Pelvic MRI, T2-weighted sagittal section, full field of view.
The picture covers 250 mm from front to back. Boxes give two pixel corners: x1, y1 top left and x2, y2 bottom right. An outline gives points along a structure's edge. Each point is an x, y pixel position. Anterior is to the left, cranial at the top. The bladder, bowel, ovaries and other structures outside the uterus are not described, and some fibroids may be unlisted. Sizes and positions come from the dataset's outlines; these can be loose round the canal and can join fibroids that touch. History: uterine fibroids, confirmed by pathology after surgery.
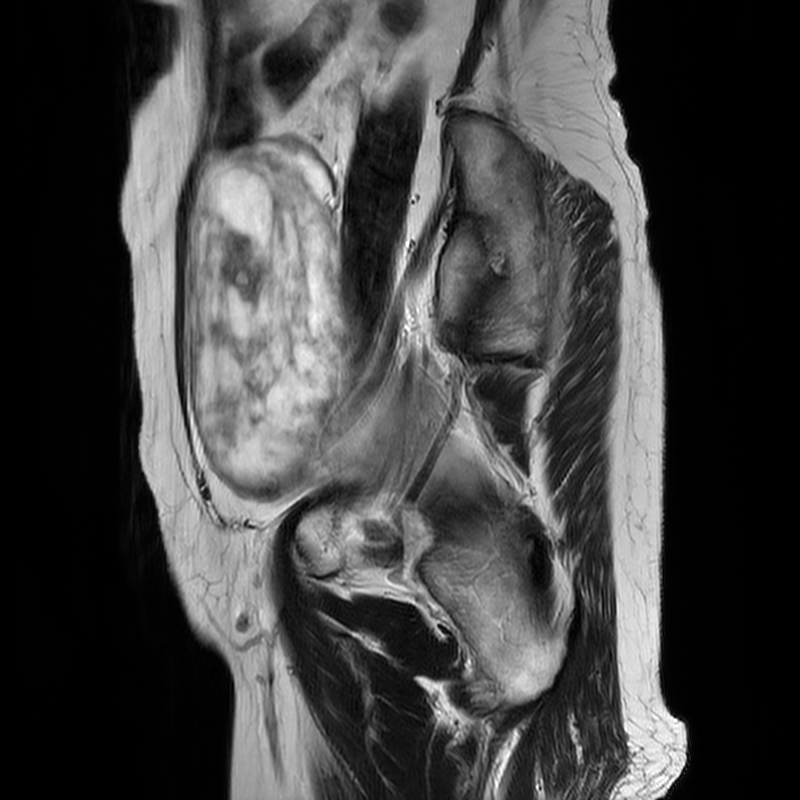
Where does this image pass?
The slice passes through fibroid tissue at the edge of the uterus.
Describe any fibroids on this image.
There is a 113 x 53 mm fibroid. This slice cuts it off-center. It is heterogeneous on T2, with areas of lower and higher signal.
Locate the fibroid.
Box x1=183 y1=141 x2=342 y2=498.